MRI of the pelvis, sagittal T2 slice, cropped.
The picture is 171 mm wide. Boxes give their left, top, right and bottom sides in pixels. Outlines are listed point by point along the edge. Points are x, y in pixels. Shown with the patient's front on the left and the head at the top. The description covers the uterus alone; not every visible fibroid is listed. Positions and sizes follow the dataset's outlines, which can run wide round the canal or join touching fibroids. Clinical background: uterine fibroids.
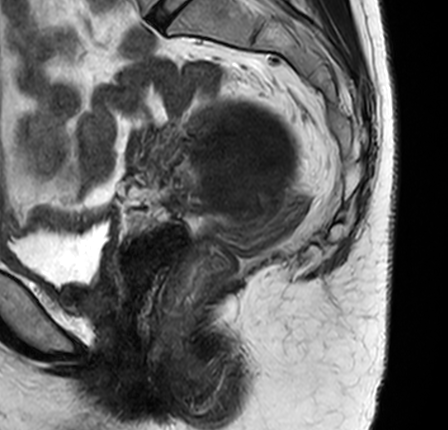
Level: through the lateral part of the uterus. There is a 48 x 46 mm myoma. This slice cuts it off-center. It is T2 isointense to the myometrium.
The uterus with any fibroids occupies box left=119, top=223, right=187, bottom=286.
The myoma occupies box left=185, top=103, right=297, bottom=222.